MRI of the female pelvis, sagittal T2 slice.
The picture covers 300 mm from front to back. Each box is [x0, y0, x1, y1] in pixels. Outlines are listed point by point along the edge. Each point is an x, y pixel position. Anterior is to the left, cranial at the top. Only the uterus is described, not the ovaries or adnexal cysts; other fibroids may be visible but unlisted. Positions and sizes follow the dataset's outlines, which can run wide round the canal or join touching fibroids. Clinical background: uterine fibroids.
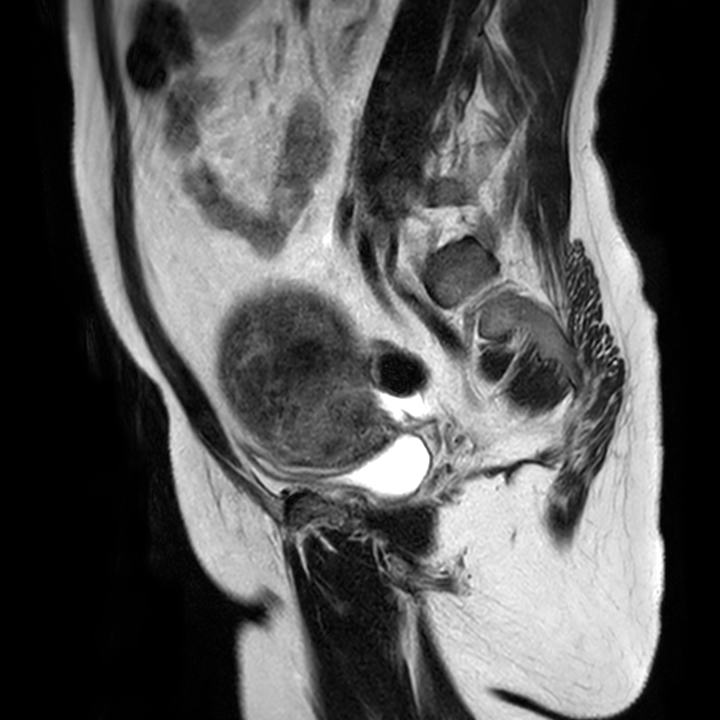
The plane lies through the lateral part of the uterus, away from the endometrium. A fibroid measures 18 x 15 mm. It is T2 hypointense to the myometrium.
Uterus with any fibroids: outline 284,289 330,302 360,339 383,409 384,436 350,462 291,466 279,460 248,432 219,391 222,321 244,299.
The fibroid is seen at outline 304,341 317,341 322,345 327,356 325,371 304,372 293,364 289,350 294,344.